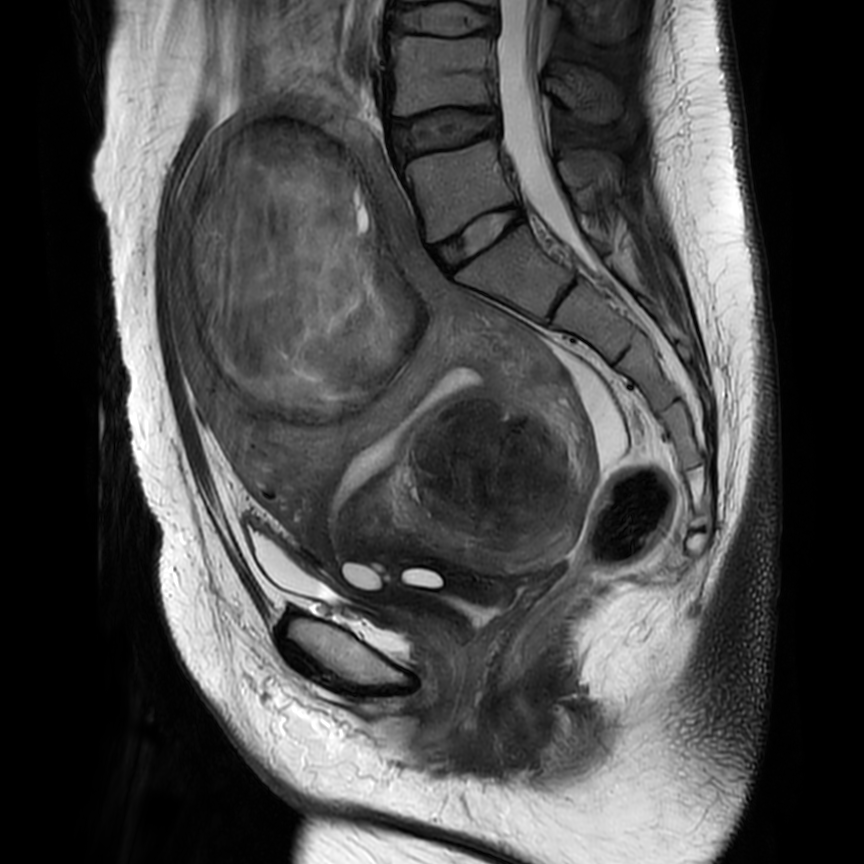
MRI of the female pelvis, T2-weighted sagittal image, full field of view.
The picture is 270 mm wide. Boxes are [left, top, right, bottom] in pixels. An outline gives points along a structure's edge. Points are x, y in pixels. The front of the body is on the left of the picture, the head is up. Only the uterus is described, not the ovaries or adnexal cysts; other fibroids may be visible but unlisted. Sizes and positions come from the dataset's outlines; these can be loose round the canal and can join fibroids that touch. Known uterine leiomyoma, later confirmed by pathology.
Findings: Level: through the endometrial and endocervical canals. At least two fibroids are seen. Fibroid 1 at (305, 309): 97 x 70 mm, intramural, heterogeneous T2 signal. Fibroid 2 at (500, 480): 56 x 44 mm, in the posterior uterine body, T2 hypointense to the myometrium. There are nabothian cysts, up to 14 mm.
Impression: Uterine fibroids; the largest on this image measures 97 x 70 mm.